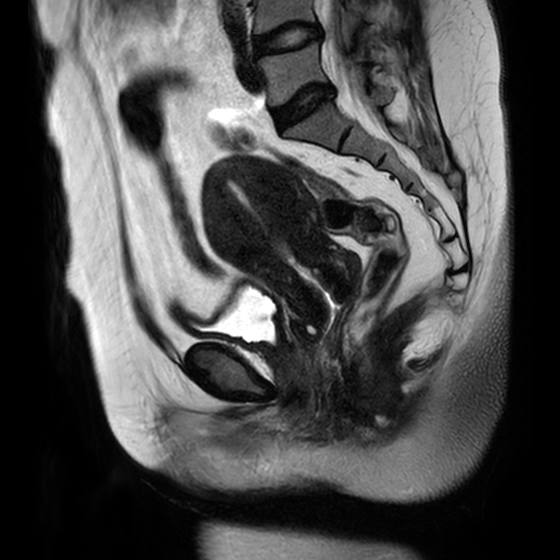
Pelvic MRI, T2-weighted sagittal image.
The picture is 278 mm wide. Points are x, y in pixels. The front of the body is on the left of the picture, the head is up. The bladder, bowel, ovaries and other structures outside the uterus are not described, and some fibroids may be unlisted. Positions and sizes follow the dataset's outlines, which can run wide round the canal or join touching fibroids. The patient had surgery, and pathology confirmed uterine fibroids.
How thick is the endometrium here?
Endometrial thickness is about 3 mm here.
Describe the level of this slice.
This image runs along the endocervical canal and up the endometrial canal.
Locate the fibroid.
(231, 236).
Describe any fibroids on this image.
An intramural fibroid in the anterior uterine body at (231, 236) measures 1.7 x 1.2 cm. It is larger on neighboring slices. It is T2 isointense to the myometrium.